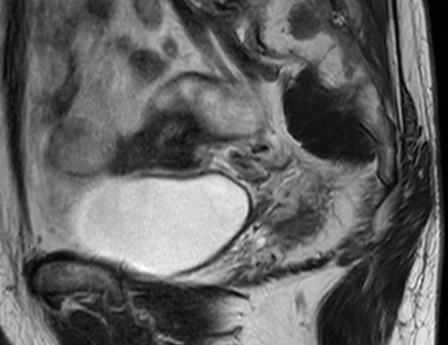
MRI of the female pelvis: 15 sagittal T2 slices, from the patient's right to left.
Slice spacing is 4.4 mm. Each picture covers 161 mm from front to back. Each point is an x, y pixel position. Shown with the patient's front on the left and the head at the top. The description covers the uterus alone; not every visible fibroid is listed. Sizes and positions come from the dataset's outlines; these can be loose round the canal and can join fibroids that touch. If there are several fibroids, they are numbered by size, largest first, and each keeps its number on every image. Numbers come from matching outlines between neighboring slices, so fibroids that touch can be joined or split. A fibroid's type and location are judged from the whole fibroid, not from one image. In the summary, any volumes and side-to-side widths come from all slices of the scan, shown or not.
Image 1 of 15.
Level: through the right lateral part of the uterus, away from the endometrium.
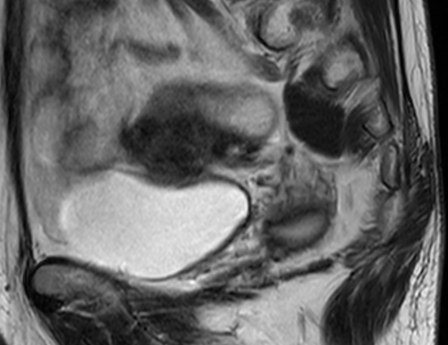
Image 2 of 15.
This image runs through the right lateral part of the uterus.
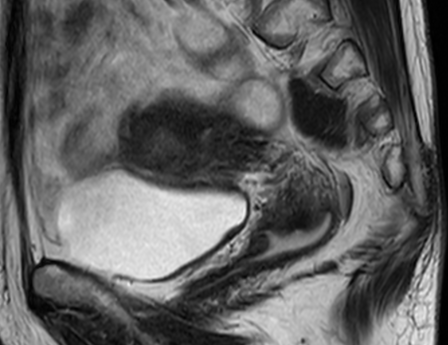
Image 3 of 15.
The plane lies through the right lateral part of the uterus.
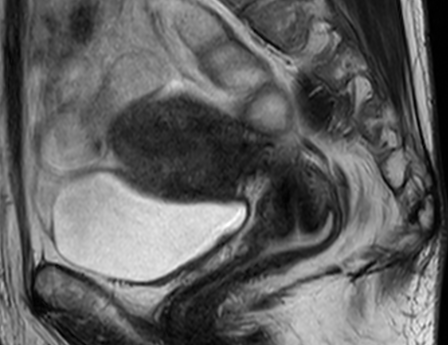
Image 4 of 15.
The plane lies through the cervix and its canal but beside the endometrium.
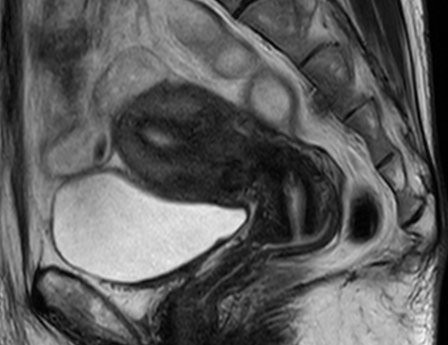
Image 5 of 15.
The plane lies through the endometrial and endocervical canals. This slice shows at least two fibroids. Fibroid 1 at (231, 180): 13 x 10 mm, intramural, in the anterior body just above the isthmus. Fibroid 3 at (180, 182): 12 x 7 mm, intramural, in the anterior body.
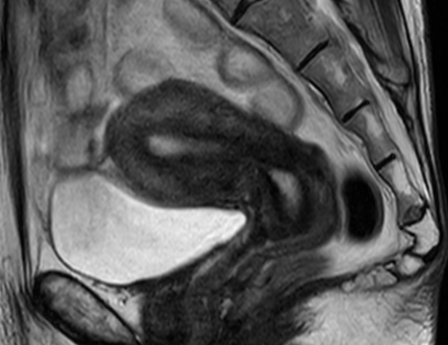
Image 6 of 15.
The slice passes through the endometrial and endocervical canals.
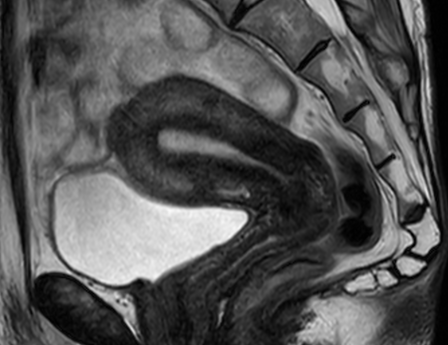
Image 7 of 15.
The plane lies through the body of the uterus and its endometrium. One fibroid is recorded on this image. Fibroid 2 at (199, 177): 12 x 9 mm, intramural, in the anterior body.
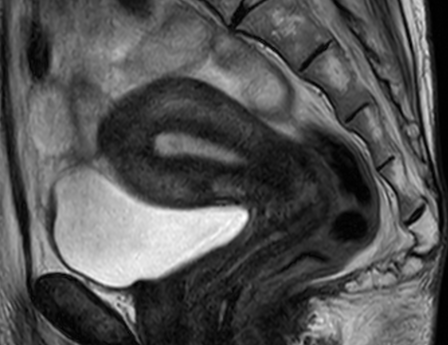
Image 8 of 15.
The slice passes through the body of the uterus and its endometrium. The endometrium is about 8 mm thick on this image.
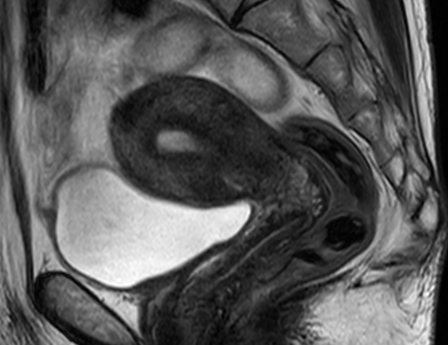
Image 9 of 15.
Level: through the endometrial canal. At least one fibroid is seen. Fibroid 4 at (223, 110): 6 x 4 mm, intramural, in the posterior body.
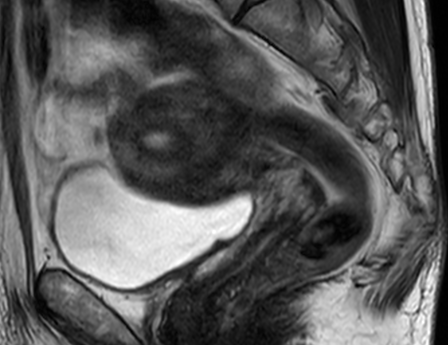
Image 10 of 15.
The plane lies through the body of the uterus and its endometrium.
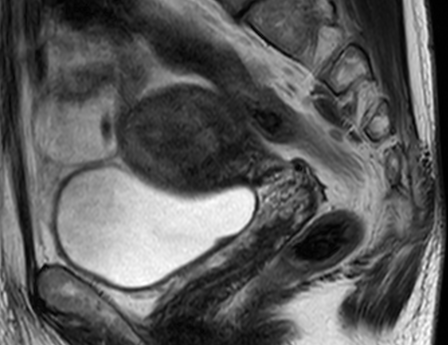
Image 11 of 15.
The slice passes through the edge of the endometrial canal.
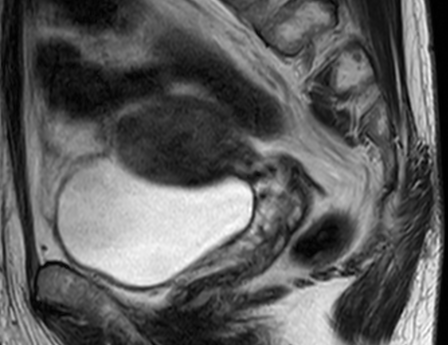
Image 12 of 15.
This image runs through the left lateral part of the uterus, away from the endometrium.
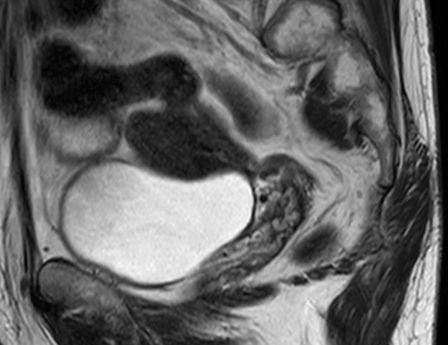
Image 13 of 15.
The slice passes through the left lateral part of the uterus, away from the endometrium.
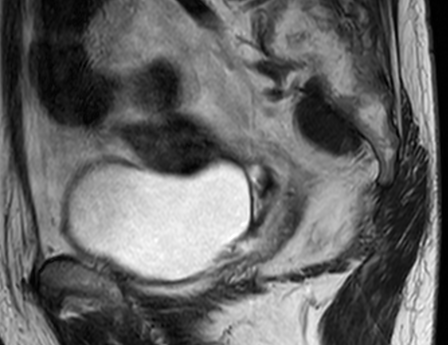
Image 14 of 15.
Level: through the left lateral part of the uterus, away from the endometrium.
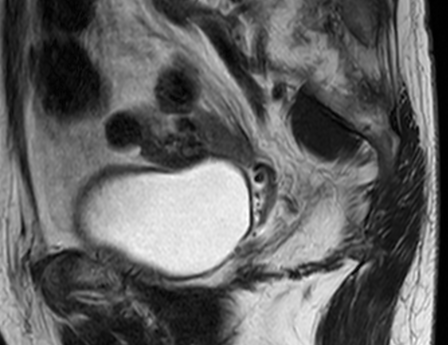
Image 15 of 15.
This image runs through the left lateral part of the uterus.
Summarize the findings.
Anteverted uterus. With any fibroids the uterus measures about 88 x 44 x 66 mm (two sagittal diameters x width) and 110 mL. At least four fibroids are recorded. Fibroid 1, the largest (image 5): 13 x 10 mm, intramural, low in the anterior body, near the isthmus. Fibroid 2 (image 7): 12 x 9 mm, intramural, in the anterior body. Fibroid 3 (image 5): 12 x 7 mm, intramural, in the anterior body. Pathology after surgery confirmed uterine fibroids.